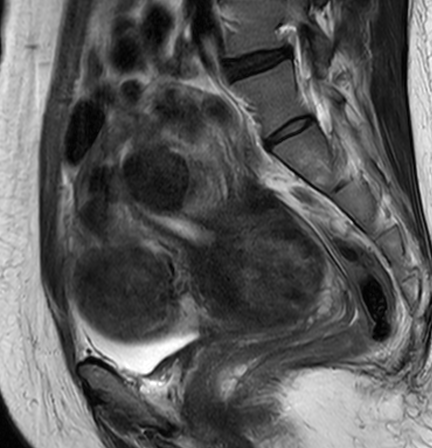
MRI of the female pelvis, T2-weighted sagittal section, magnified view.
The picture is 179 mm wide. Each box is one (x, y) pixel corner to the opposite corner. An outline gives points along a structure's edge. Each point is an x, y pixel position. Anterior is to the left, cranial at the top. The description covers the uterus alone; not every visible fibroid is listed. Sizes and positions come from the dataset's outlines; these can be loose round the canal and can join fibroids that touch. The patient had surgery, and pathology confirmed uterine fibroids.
Level: through the body of the uterus and its endometrium. At least six myomas are seen. Myoma 1 at (126, 292): 4.9 x 4.2 cm, intramural/subserosal, in the anterior body, T2 hypointense to the myometrium. Myoma 2 at (275, 274): 4.7 x 3.8 cm, T2 isointense to the myometrium. Myoma 3 at (157, 177): 3.1 x 2.8 cm, submucosal, T2 hypointense to the myometrium. Myoma 4 at (177, 109): 2.5 x 1.7 cm, intramural, in the posterior fundus, T2 hypointense to the myometrium. Myoma 5 at (95, 213): 2.8 x 1.5 cm, in the anterior body just below the fundus, T2 hypointense to the myometrium. Myoma 6 at (215, 106): 1.5 x 1.1 cm, intramural/subserosal, high in the posterior body, near the fundus, T2 hypointense to the myometrium.